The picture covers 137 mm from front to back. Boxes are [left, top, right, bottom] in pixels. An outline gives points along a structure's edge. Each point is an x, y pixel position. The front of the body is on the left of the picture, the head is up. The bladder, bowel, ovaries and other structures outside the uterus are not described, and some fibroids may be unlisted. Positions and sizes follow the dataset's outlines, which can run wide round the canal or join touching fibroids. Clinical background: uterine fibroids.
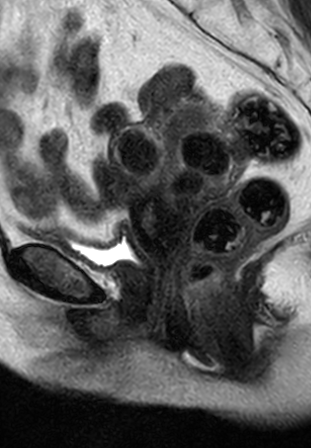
MRI of the female pelvis, T2-weighted sagittal image, cropped.
The slice passes through the cervix and its canal but beside the endometrium. Three myomas are recorded on this image. Myoma 1: 2.5 x 1.7 cm, intramural. Myoma 2: 2.2 x 1.9 cm, intramural. Myoma 3: 1.5 x 1.2 cm, intramural. All are hypointense to the myometrium on T2.
The uterus with any fibroids lies at outline 182,90 205,96 228,112 247,144 249,164 234,187 205,203 166,256 157,259 134,239 130,222 136,183 112,164 108,149 117,128 139,122.
Endocervical canal: outline 152,201 154,214 153,224 154,227 159,230 157,237 149,237 145,229 141,228 143,210 145,206.
Myoma 1 lies at outline 191,134 208,134 219,142 228,156 226,172 207,174 184,162 182,140.
Myoma 2 lies at outline 130,130 143,133 158,144 156,164 148,174 133,173 121,163 119,141.
Myoma 3 occupies outline 181,173 193,173 200,177 201,184 196,194 176,194 171,191 175,176.